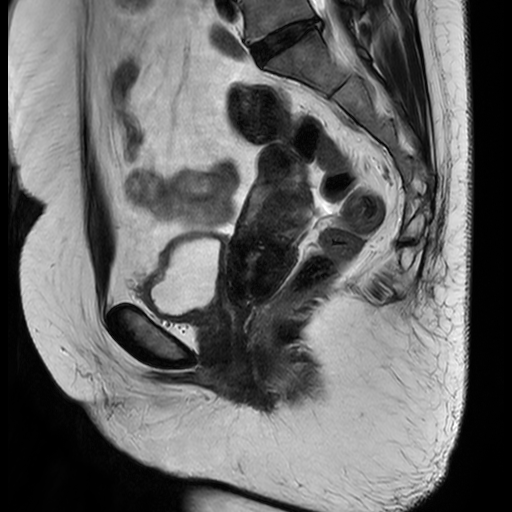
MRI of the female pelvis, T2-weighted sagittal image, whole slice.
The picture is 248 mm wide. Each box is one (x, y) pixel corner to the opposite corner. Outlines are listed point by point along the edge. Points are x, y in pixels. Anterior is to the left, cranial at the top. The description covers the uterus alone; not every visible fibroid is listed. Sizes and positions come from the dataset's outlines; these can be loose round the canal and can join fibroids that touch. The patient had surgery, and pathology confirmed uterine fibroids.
Level: through the endocervical canal, with the endometrium out of plane. An intramural/subserosal leiomyoma measures 17 x 16 mm. It bulges the serosal contour. On T2 it is hypointense relative to the myometrium.
The uterus is seen at box (227, 143) to (311, 303).
The endocervical canal occupies outline 251,252 257,252 260,255 254,262 253,271 249,279 245,276 245,273 248,269 247,259.
The leiomyoma occupies box (259, 147) to (288, 178).